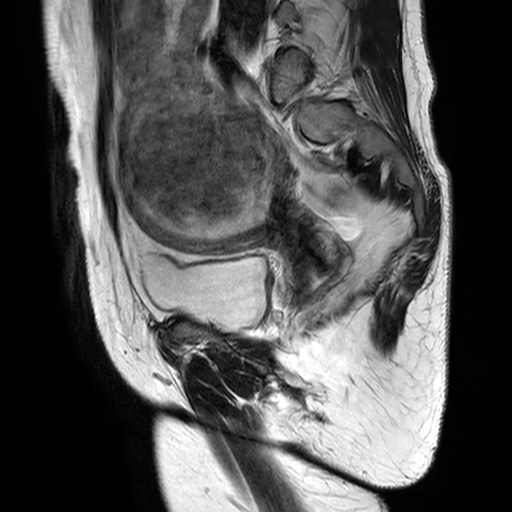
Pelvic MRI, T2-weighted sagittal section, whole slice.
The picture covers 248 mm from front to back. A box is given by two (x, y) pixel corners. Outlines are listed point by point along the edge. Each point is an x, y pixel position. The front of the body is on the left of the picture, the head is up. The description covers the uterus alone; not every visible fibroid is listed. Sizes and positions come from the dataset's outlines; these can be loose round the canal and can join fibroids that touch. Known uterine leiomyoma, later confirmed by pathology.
The slice passes along the endocervical canal and up the endometrial canal. In this plane the uterus measures 137 x 83 mm, fibroids included. There is a 71 x 68 mm transmural (submucosal/subserosal) fibroid. It spans the myometrium from the endometrium to the serosa. It is about isointense to the myometrium on T2.